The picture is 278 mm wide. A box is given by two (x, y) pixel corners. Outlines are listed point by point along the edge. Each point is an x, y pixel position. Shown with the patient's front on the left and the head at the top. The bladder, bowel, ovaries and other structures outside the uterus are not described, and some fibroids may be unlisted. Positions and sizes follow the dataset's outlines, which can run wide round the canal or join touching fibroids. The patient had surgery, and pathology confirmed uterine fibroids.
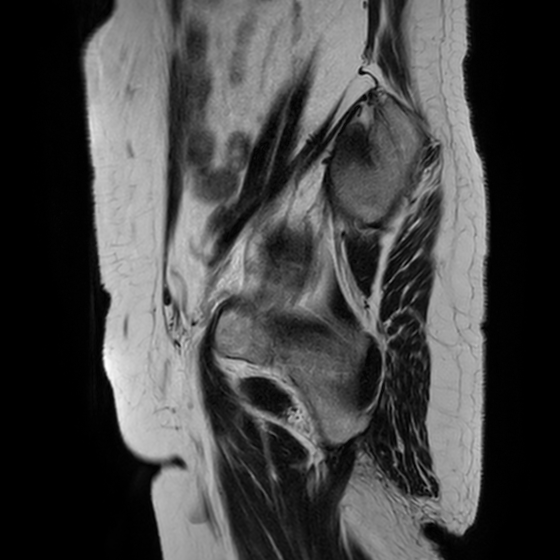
Pelvic MRI, sagittal T2 slice.
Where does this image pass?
Level: through fibroid tissue at the edge of the uterus.
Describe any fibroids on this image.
A 2.5 x 2.0 cm fibroid is seen at (286, 248). It is larger on neighboring slices. It is T2 hypointense to the myometrium.
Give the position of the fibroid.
Box (267, 225)-(305, 273).